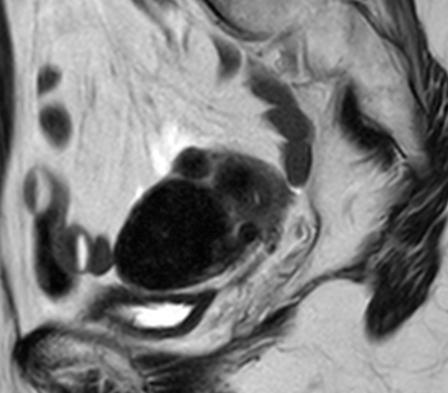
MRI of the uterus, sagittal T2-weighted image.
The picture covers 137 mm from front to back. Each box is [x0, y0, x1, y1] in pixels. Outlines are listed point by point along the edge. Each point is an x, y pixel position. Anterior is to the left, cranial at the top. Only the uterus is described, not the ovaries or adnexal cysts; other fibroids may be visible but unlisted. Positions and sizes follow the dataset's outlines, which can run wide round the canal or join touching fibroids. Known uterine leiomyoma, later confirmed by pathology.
The plane lies through the edge of the endometrial canal. This slice shows at least two leiomyomas. Leiomyoma 1 at (179, 235): 5.3 x 3.5 cm, T2 hypointense to the myometrium. Leiomyoma 2 at (194, 163): 1.3 x 1.1 cm, intramural/subserosal.